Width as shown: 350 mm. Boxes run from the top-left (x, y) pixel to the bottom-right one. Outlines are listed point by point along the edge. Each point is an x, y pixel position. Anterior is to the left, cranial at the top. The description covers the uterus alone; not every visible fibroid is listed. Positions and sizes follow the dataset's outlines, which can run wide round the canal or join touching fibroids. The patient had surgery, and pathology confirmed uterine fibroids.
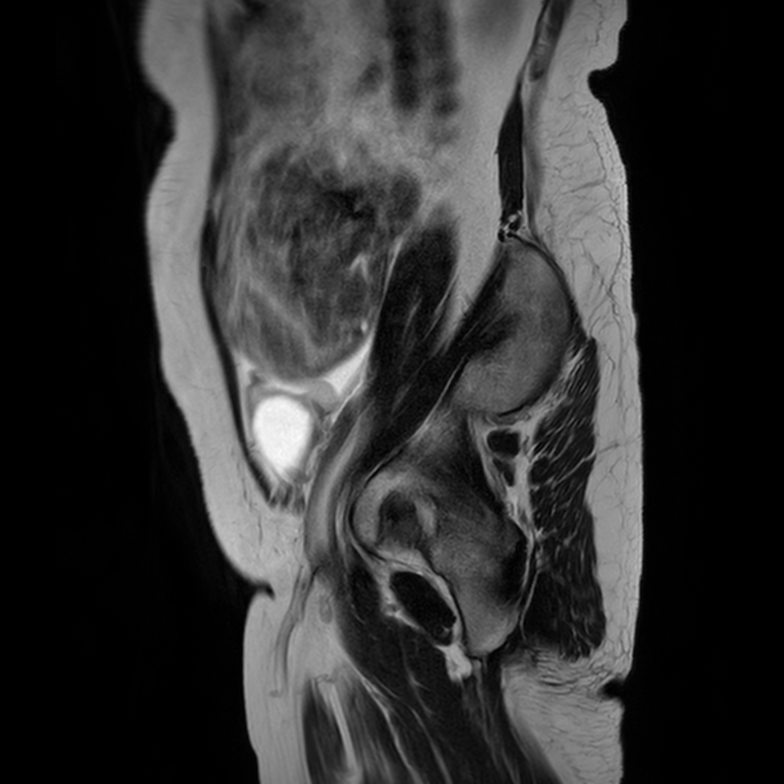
MRI of the female pelvis, T2-weighted sagittal image.
The slice passes through fibroid tissue at the edge of the uterus. A fibroid measures 11.5 x 8.9 cm. It is heterogeneous on T2, with areas of lower and higher signal.